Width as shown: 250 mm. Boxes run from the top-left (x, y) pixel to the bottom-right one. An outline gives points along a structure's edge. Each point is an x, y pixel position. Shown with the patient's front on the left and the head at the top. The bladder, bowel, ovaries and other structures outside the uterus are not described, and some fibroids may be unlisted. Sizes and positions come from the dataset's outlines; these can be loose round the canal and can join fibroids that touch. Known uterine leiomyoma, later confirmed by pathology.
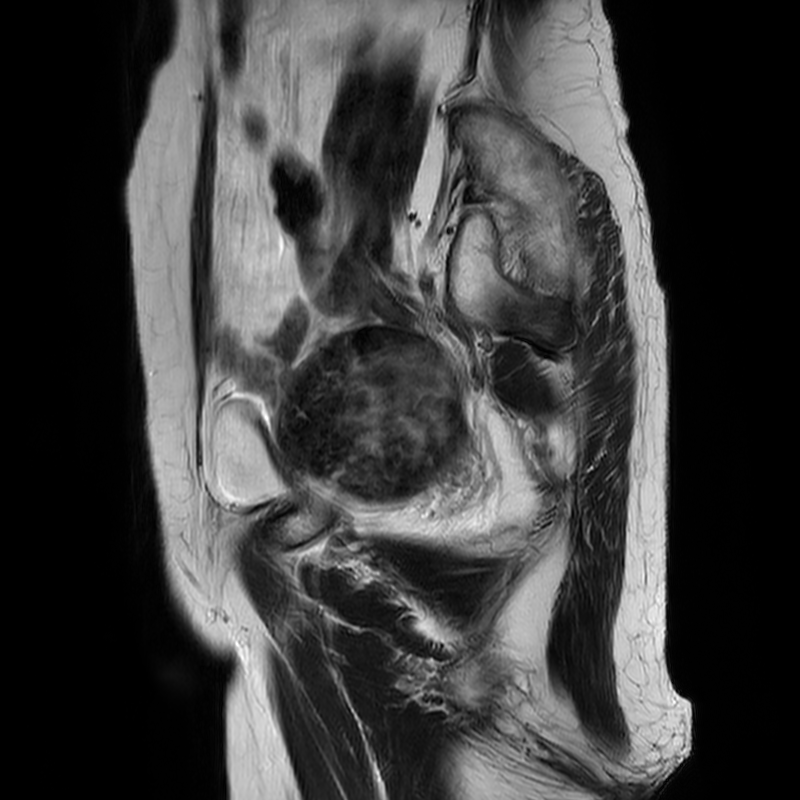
MRI of the female pelvis, sagittal T2 slice.
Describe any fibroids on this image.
There is a 6.6 x 5.9 cm fibroid. This slice cuts it off-center. It is heterogeneous on T2, with areas of lower and higher signal.
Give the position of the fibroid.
Box (269, 327) to (470, 498).
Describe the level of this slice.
This image runs through a fibroid, away from the endometrium.